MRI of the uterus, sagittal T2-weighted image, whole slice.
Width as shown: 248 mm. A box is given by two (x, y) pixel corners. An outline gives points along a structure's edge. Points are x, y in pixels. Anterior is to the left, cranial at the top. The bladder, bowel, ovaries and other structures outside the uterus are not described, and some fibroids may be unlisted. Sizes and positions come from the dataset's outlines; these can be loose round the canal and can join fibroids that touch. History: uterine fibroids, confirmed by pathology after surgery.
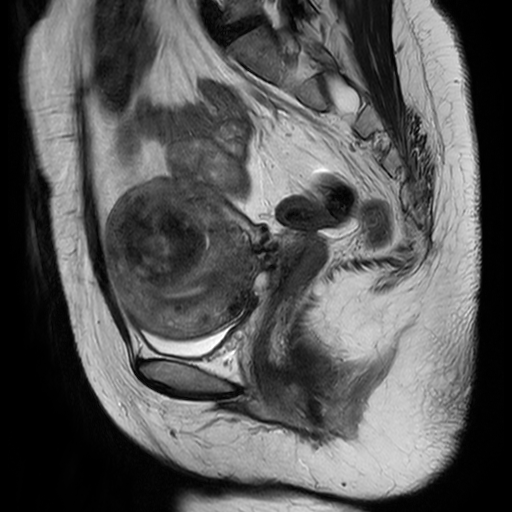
Level: through the myometrium, at the margin of the endometrial canal. At least two fibroids are seen. Fibroid 1 at (159, 240): 44 x 40 mm, intramural, at the posterior fundus, T2 hypointense to the myometrium. Fibroid 2 at (235, 309): 10 x 6 mm, intramural/subserosal, in the anterior body just above the isthmus.